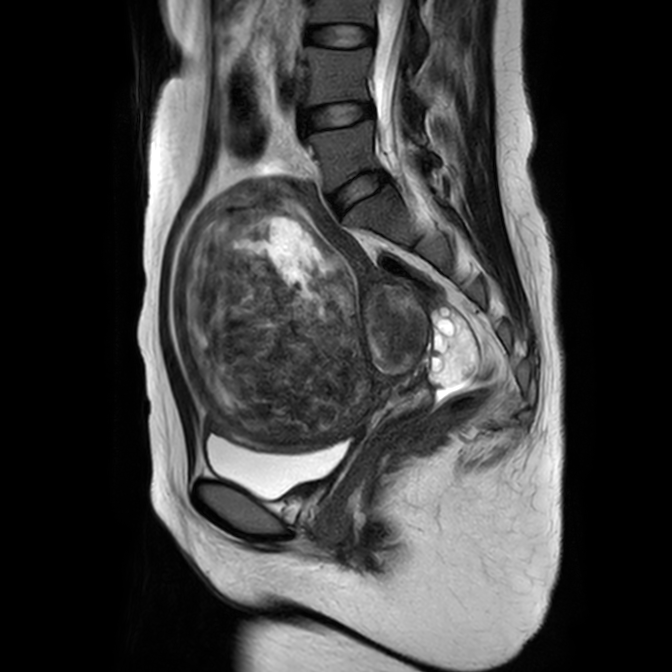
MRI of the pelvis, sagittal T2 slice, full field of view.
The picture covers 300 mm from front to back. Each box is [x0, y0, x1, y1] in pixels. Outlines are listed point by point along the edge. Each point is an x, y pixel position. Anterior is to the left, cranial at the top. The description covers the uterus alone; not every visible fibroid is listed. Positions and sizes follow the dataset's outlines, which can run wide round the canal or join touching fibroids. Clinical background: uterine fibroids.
The slice passes through the endometrial canal. At least two leiomyomas are seen. Leiomyoma 1: 107 x 85 mm, transmural (submucosal/subserosal), in the anterior body, heterogeneous T2 signal. Leiomyoma 2: 40 x 29 mm, in the posterior body just above the isthmus, heterogeneous T2 signal.
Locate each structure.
The uterus is seen at outline 255,176 310,179 335,224 376,265 411,286 429,317 428,359 417,391 317,444 266,446 220,427 192,386 182,359 175,296 185,233 211,198.
The endometrium is seen at outline 279,199 300,204 306,210 313,224 318,230 348,261 357,282 358,313 360,326 356,311 355,287 353,277 348,271 340,256 327,245 315,229 302,217 293,211 277,209 276,208 279,204.
Leiomyoma 1 lies at outline 256,207 302,218 352,277 367,391 354,412 320,430 271,432 242,423 218,406 197,365 187,294 202,232 230,210.
Leiomyoma 2 lies at outline 375,287 403,288 426,315 424,348 403,370 388,372 375,364 364,319.